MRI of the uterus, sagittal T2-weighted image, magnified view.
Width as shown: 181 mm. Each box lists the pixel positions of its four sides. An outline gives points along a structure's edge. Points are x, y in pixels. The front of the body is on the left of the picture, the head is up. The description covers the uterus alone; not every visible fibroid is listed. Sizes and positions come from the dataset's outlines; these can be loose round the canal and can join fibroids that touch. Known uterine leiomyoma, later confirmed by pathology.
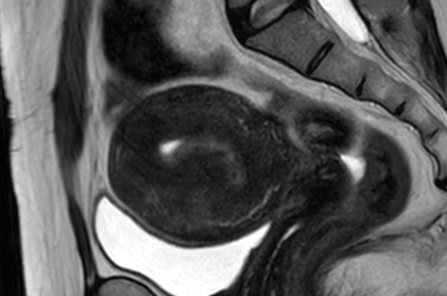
Level: through the endometrial canal. There is a 38 x 34 mm submucosal fibroid. It borders the endometrium but lies partly within the myometrium. It has heterogeneous T2 signal.
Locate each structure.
The uterus occupies box left=108, top=85, right=345, bottom=243.
The endometrial canal occupies outline (178, 141) (223, 142) (241, 162) (242, 182) (236, 182) (226, 155) (216, 147) (180, 147) (177, 149) (166, 161) (163, 161) (161, 156) (161, 144).
The fibroid occupies box left=159, top=147, right=247, bottom=230.